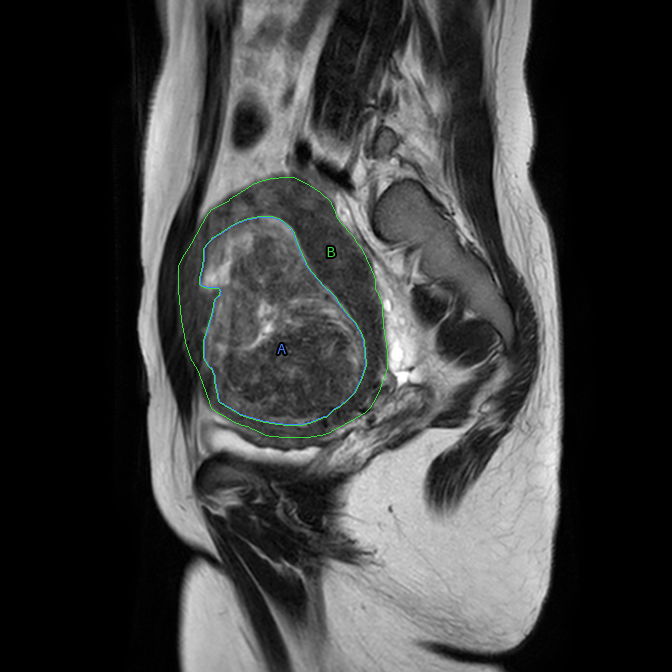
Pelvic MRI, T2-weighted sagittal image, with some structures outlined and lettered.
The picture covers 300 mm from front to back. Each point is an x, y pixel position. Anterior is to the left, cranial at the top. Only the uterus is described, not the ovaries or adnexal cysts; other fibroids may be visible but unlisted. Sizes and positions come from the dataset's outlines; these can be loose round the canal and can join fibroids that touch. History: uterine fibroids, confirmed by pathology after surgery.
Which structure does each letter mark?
A: myoma
B: myometrium
The plane lies through the lateral part of the uterus. A myoma measures 9.5 x 7.0 cm. It is heterogeneous on T2, with areas of lower and higher signal.